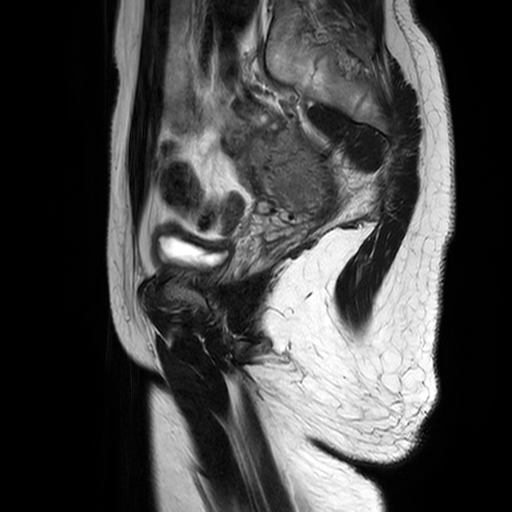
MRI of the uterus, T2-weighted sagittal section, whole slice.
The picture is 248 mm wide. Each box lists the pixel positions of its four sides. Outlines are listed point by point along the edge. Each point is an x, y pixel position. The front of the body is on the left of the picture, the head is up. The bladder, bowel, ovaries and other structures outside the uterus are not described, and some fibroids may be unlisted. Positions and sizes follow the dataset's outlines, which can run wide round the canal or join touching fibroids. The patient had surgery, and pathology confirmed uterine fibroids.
This image runs through the lateral part of the uterus, away from the endometrium.
Structures:
- Whole uterus: outline (269, 128) (299, 131) (315, 142) (327, 157) (332, 170) (334, 202) (331, 212) (324, 219) (312, 219) (287, 210) (256, 184) (251, 161) (253, 141)